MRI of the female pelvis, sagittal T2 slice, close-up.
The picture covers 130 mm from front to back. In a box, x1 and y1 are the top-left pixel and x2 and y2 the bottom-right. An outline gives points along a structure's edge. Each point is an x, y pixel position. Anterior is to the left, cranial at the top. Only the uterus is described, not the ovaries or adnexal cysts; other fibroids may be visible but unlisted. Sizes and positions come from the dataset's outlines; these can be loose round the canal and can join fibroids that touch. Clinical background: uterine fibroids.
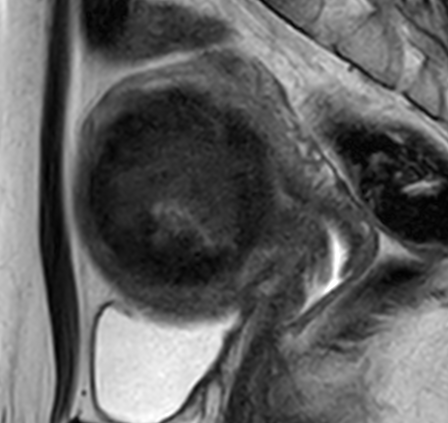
The plane lies through the endocervical canal, with the endometrium out of plane. A 5.6 x 5.5 cm fibroid is seen. On T2 it is hypointense relative to the myometrium.
The uterus is seen at outline 221,51 250,57 272,76 372,229 373,247 361,266 320,287 309,284 306,264 290,258 229,312 170,320 136,304 79,233 80,131 122,80.
The endocervical canal occupies outline 289,202 329,221 347,241 347,256 340,269 338,279 329,282 329,232 315,218 295,210.
Fibroid: outline 176,90 205,94 224,113 247,117 276,173 273,212 239,266 201,281 162,281 128,267 105,239 93,202 107,130.